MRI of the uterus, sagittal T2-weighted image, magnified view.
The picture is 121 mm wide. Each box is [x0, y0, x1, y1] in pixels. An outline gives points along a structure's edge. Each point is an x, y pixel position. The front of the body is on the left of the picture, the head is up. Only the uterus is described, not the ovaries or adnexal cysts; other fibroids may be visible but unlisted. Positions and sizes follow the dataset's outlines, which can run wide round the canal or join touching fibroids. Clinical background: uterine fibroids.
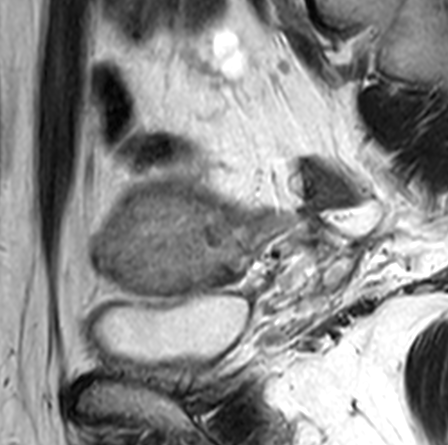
The plane lies through the lateral part of the uterus, away from the endometrium.
[{"name": "uterus with any fibroids", "at": "box [92, 182, 269, 292]"}]